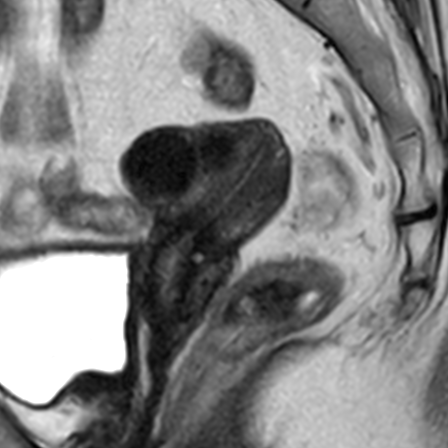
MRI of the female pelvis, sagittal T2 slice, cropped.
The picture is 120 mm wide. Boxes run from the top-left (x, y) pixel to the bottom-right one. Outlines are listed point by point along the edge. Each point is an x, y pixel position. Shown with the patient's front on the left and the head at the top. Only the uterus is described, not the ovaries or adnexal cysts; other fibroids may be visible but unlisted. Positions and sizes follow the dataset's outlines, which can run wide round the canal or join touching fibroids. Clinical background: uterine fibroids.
The slice passes through the endometrial and endocervical canals. In this plane the uterus measures 6.4 x 4.5 cm, leiomyomas included. This slice shows at least two leiomyomas. Leiomyoma 1 at (160, 163): 2.2 x 2.0 cm, intramural/subserosal, low in the anterior body, near the isthmus. Leiomyoma 2 at (217, 150): 1.2 x 1.0 cm, in the anterior body. Both are T2 hypointense to the myometrium.